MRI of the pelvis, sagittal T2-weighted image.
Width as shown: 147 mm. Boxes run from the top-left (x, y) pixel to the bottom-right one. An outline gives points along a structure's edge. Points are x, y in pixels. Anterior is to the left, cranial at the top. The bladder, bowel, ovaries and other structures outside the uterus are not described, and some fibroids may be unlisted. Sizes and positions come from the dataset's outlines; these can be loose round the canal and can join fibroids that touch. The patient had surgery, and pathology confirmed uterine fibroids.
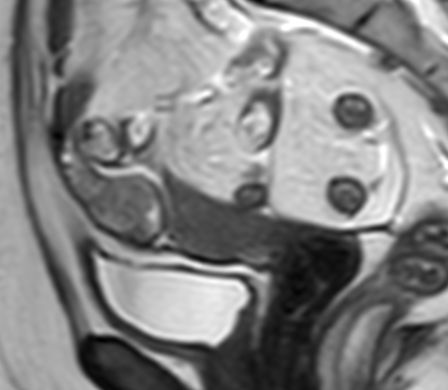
The slice passes through the endocervical canal, with the endometrium out of plane.
On this image:
- Uterus with any fibroids: outline 182,187 301,228 340,233 352,246 352,265 285,308 278,299 283,281 272,265 205,258 177,242 173,223
- Endocervical canal: outline 315,274 315,276 324,283 320,288 317,288 317,283 315,281